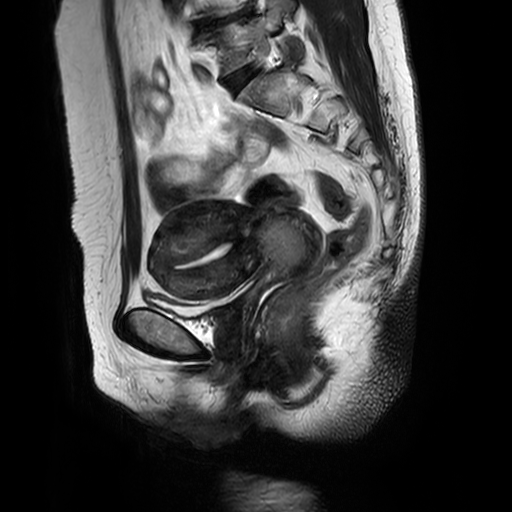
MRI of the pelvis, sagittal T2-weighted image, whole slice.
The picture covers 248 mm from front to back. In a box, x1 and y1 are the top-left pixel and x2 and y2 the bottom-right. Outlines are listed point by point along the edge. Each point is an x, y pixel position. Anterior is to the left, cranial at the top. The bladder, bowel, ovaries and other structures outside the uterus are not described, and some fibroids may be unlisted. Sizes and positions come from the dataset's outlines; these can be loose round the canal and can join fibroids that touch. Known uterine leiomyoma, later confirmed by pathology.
Findings: The plane lies through the uterine canal. This slice shows at least two fibroids. Fibroid 1 at (281, 242): 2.6 x 2.2 cm, intermediate T2 signal. Fibroid 2 at (182, 245): 6 x 5 mm. Fibroid 1 is larger on neighboring slices.
Impression: Multiple uterine fibroids, the largest 2.6 x 2.2 cm in this plane.